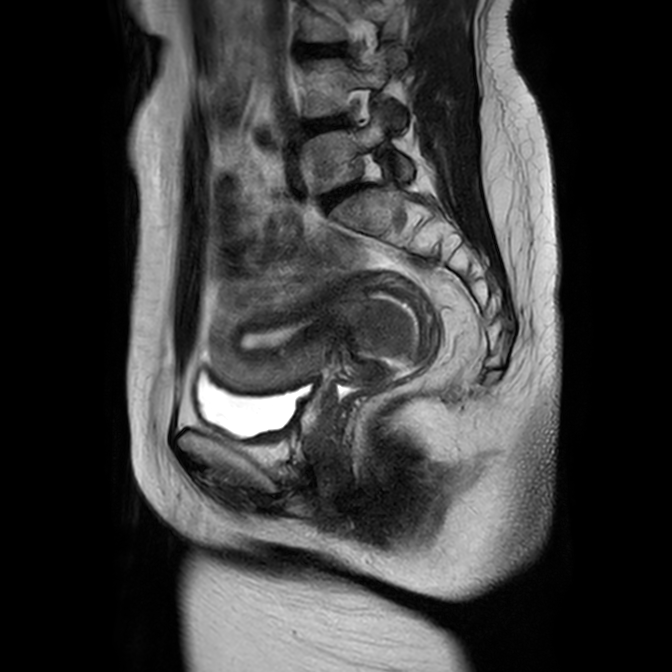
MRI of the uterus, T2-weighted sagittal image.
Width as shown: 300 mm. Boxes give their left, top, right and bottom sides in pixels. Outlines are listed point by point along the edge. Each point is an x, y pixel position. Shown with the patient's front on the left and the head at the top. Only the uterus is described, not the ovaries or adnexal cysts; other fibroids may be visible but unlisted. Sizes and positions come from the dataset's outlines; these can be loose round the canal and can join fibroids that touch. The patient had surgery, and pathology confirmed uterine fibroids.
The slice passes through the endometrial and endocervical canals. The uterus lies anteverted. The uterus is 10.3 x 6.0 cm on this image, fibroids included. There is a 4.3 x 2.7 cm fibroid. It is about isointense to the myometrium on T2. Endometrial thickness is about 6 mm here.
Uterus: box left=208, top=270, right=435, bottom=389.
The endocervical canal occupies outline (375, 292) (390, 293) (408, 304) (416, 317) (419, 341) (415, 363) (411, 369) (405, 372) (395, 372) (380, 361) (356, 353) (360, 350) (367, 355) (390, 356) (402, 360) (412, 359) (414, 355) (416, 334) (412, 316) (404, 307) (389, 299) (368, 297) (367, 294).
The endometrium lies at outline (310, 318) (314, 318) (280, 346) (249, 349) (241, 347) (243, 333) (290, 327).
Fibroid: box left=334, top=291, right=415, bottom=359.